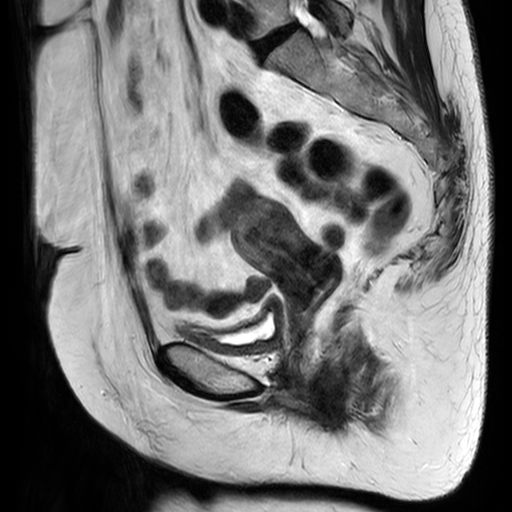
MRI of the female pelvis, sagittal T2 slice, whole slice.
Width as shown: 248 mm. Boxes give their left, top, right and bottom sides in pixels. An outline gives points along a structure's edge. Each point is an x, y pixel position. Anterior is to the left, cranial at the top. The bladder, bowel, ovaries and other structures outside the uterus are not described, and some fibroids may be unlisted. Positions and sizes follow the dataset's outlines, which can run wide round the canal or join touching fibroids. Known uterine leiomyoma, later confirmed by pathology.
Findings: The slice passes through the endometrial and endocervical canals. Size of the uterus in this plane: 61 x 38 mm, leiomyomas included. A leiomyoma at (253, 235) measures 9 x 7 mm.
Impression: Uterine leiomyoma, 9 x 7 mm in this plane.